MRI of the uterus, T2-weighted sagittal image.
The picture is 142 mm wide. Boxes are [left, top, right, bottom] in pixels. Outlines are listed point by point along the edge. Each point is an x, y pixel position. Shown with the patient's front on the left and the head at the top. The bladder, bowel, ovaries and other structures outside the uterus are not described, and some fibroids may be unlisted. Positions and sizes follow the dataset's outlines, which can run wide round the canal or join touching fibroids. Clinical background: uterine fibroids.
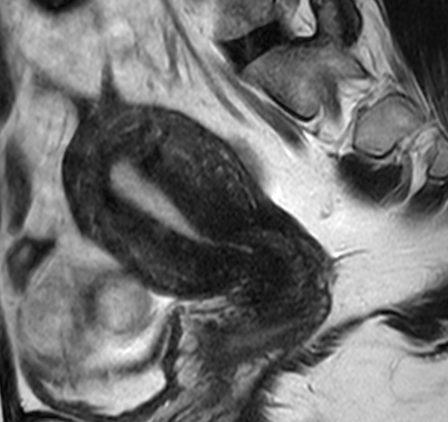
This image runs through the body of the uterus and its endometrium. The endometrium is about 8 mm thick on this image.
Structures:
- Whole uterus: box [63, 104, 327, 320]
- Endometrial canal: outline 120,159 130,159 143,176 164,190 184,218 204,238 247,247 250,251 182,234 163,224 140,204 114,190 110,172 112,164